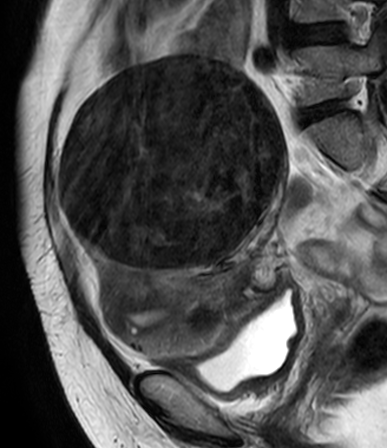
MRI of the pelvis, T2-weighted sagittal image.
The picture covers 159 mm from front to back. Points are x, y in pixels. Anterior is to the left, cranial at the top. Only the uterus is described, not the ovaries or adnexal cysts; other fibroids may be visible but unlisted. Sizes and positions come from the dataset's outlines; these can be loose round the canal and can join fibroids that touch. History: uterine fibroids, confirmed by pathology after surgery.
This image runs through the endometrial canal. Two fibroids are recorded on this image. Fibroid 1 at (176, 163): 98 x 88 mm. Fibroid 2 at (202, 319): 15 x 12 mm, intramural, in the anterior uterine body. Both are T2 hypointense to the myometrium.